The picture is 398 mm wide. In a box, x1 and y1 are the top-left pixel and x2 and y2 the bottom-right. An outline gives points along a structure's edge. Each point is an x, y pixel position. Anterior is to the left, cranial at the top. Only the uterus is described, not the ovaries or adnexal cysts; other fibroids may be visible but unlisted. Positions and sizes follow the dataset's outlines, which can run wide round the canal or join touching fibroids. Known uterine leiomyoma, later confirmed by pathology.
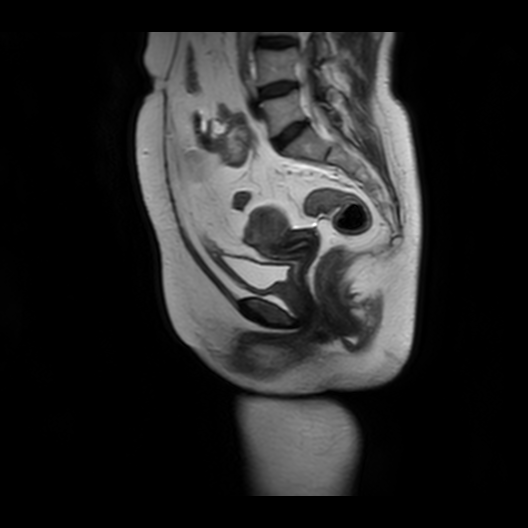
MRI of the uterus, T2-weighted sagittal image.
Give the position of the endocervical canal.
Outline 303,241 305,241 307,243 306,244 303,244 302,245 300,245 290,250 284,250 286,250 289,248 291,248 298,243 300,242 302,242.
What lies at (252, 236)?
Fibroid.
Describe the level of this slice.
This image runs through the endocervical canal, with the endometrium out of plane.
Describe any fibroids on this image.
A 1.1 x 1.0 cm intramural fibroid is seen at (252, 236). It is T2 isointense to the myometrium.